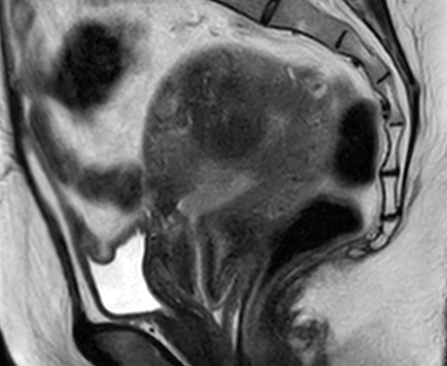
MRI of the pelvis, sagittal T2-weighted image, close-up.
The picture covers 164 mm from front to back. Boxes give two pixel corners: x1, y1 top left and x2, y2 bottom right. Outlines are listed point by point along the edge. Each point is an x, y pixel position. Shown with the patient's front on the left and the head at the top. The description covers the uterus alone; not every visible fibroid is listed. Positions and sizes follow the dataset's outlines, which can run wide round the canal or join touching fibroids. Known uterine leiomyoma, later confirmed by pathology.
The plane lies along the endocervical canal and up the endometrial canal. A submucosal fibroid in the anterior body measures 42 x 34 mm. It is larger on neighboring slices. On T2 it is hypointense relative to the myometrium.
The uterus is seen at outline 212,44 249,45 326,71 336,136 314,192 287,214 246,226 230,283 218,303 207,304 178,289 155,265 142,127 151,94 169,66.
The endometrial and endocervical canal occupies outline 279,113 285,116 285,120 275,136 262,147 252,172 251,185 196,218 196,231 206,255 206,288 209,300 207,304 197,297 195,234 179,207 180,201 200,184 203,168 209,161 237,165 251,159 266,131 266,119.
The fibroid is seen at outline 192,62 225,68 263,86 265,131 247,161 213,161 179,127 176,86.